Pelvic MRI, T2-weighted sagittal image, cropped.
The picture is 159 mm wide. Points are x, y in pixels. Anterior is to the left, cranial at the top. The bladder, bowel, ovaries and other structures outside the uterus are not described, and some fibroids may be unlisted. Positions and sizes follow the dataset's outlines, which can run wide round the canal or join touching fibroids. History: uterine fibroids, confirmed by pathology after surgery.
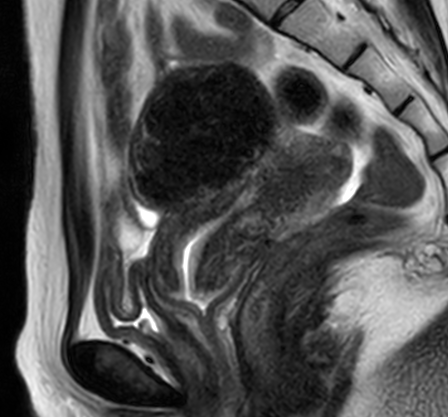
The slice passes along the endocervical canal and up the endometrial canal. A subserosal fibroid off the anterior body measures 59 x 44 mm. More than half of it projects beyond the myometrium. It is hypointense to the myometrium on T2.